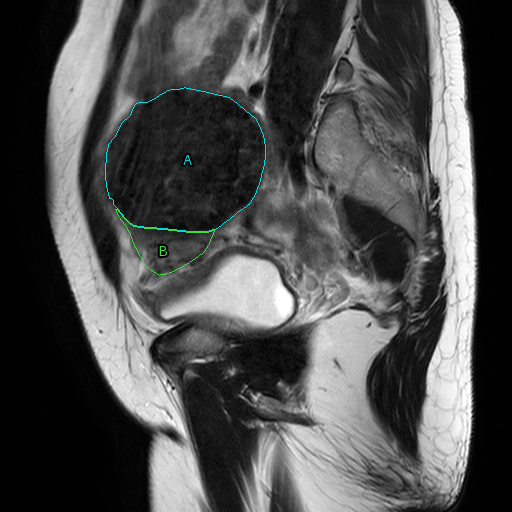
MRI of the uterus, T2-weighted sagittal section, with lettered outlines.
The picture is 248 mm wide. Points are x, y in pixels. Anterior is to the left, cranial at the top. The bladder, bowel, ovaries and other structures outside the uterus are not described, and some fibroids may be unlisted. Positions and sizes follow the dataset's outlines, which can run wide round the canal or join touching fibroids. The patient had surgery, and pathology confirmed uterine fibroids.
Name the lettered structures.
A: fibroid
B: myometrium
This image runs through the lateral part of the uterus. An 81 x 72 mm fibroid is seen. It is T2 hypointense to the myometrium.